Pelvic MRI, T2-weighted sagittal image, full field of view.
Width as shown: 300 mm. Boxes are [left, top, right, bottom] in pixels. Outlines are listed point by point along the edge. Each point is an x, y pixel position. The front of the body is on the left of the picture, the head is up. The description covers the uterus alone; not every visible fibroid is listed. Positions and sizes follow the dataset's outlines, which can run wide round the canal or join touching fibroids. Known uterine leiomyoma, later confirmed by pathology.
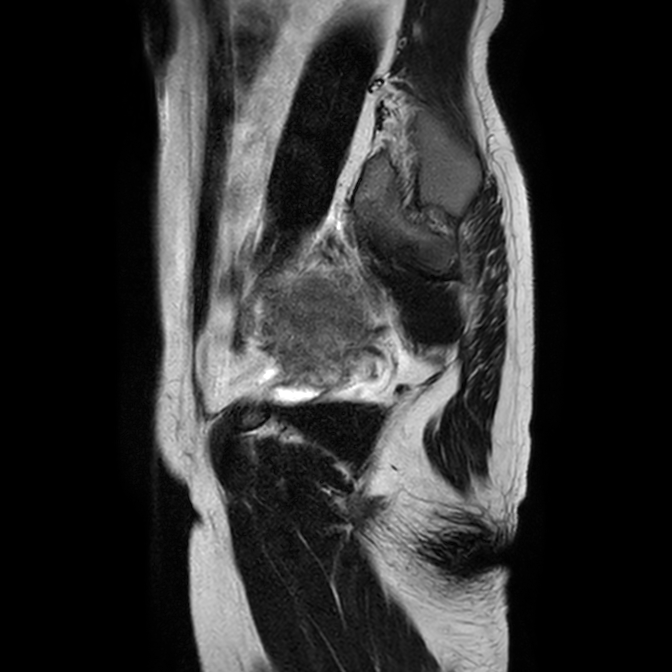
This image runs through the lateral part of the uterus. There is a 5.0 x 4.4 cm fibroid. This slice cuts it off-center. It is T2 hypointense to the myometrium.